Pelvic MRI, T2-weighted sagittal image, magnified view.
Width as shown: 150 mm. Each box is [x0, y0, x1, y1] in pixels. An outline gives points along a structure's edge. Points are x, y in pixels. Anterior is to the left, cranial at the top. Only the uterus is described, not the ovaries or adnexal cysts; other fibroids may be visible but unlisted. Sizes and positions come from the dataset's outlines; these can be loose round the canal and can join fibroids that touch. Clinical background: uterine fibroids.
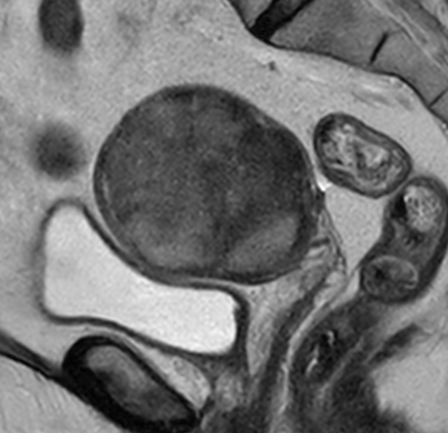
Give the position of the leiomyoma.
Box [101, 97, 304, 276].
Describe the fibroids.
There is a 70 x 62 mm intramural/subserosal leiomyoma. It bulges the serosal contour. It is about isointense to the myometrium on T2.
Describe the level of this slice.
Level: through the lateral part of the uterus.